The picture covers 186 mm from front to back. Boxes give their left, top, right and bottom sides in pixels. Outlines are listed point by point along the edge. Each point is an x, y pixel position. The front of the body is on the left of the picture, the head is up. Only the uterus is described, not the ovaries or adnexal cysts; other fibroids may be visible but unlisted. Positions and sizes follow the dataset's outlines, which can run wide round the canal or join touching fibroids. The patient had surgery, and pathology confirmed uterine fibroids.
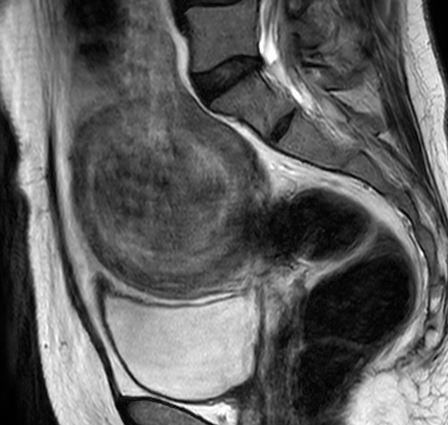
MRI of the pelvis, sagittal T2-weighted image.
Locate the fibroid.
Box left=89, top=120, right=235, bottom=272.
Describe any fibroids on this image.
There is a 71 x 58 mm fibroid. It is T2 isointense to the myometrium.
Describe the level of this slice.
The plane lies through the lateral part of the uterus, away from the endometrium.